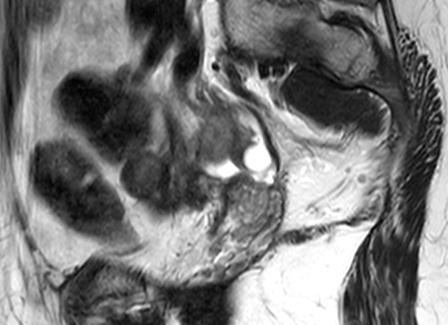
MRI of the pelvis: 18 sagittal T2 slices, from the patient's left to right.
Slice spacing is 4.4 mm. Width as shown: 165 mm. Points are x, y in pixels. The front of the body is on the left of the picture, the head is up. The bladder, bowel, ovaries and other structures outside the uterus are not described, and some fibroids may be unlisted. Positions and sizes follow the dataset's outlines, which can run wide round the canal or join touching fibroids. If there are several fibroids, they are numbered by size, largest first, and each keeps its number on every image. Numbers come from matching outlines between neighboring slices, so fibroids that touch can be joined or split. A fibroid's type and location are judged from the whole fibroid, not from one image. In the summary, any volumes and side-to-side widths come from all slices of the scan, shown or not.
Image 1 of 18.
This image runs through the left lateral part of the uterus.
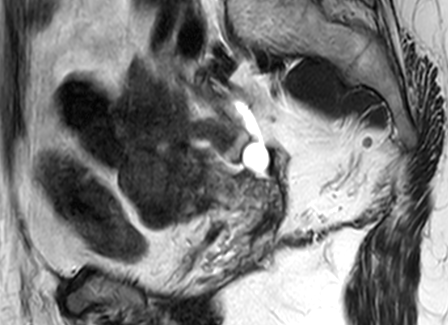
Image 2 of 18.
This image runs through the left lateral part of the uterus, away from the endometrium. At least one leiomyoma is seen. Leiomyoma 7 at (155, 215): 1.2 x 0.9 cm, intramural/subserosal, at the anterior fundus, T2 hypointense to the myometrium.
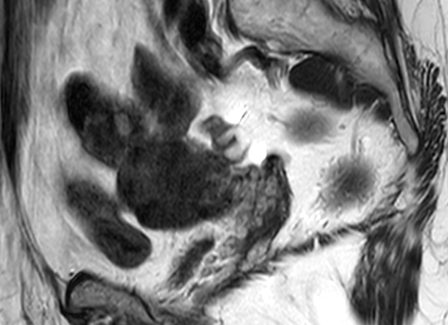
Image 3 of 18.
The slice passes through the left lateral part of the uterus. Four leiomyomas are recorded on this image. Leiomyoma 7 at (142, 211): 10 x 7 mm, intramural/subserosal, in the anterior fundus. Leiomyoma 13 at (138, 152): 9 x 7 mm, intramural/subserosal, in the posterior fundus. Leiomyoma 14 at (179, 150): 7 x 6 mm, intramural/subserosal, in the posterior uterine body. Leiomyoma 19 at (202, 213): 4 x 4 mm, intramural/subserosal, low in the anterior body, near the isthmus.
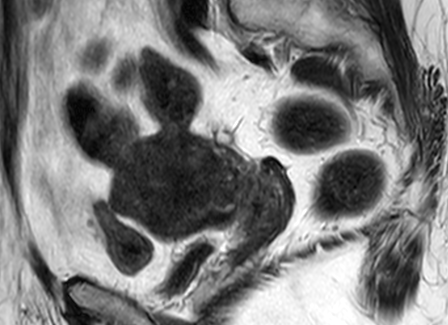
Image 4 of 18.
Level: through the myometrium, at the margin of the endometrial canal. This slice shows at least three leiomyomas. Leiomyoma 11 at (158, 224): 10 x 6 mm, intramural, in the anterior body just below the fundus. Leiomyoma 15 at (215, 217): 7 x 4 mm, intramural, in the anterior isthmus. Leiomyoma 24 at (144, 194): 3 x 3 mm.
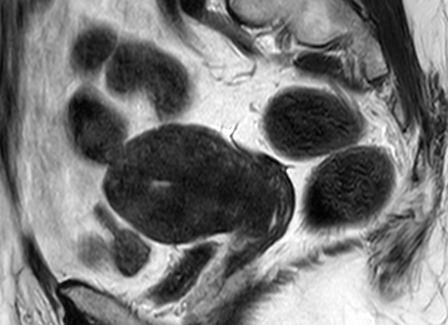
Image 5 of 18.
The plane lies through the myometrium, at the margin of the endometrial canal. At least three leiomyomas are seen. Leiomyoma 9 at (172, 214): 1.1 x 0.7 cm, in the anterior uterine body, T2 hypointense to the myometrium. Leiomyoma 15 at (217, 218): 7 x 6 mm, intramural, at the anterior isthmus. Leiomyoma 21 at (188, 151): 4 x 3 mm, intramural, in the posterior uterine body.
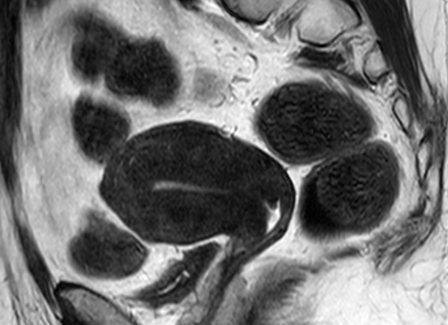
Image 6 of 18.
This image runs along the endocervical canal and up the endometrial canal. Five leiomyomas are recorded on this image. Leiomyoma 9 at (177, 214): 8 x 7 mm, in the anterior uterine body. Leiomyoma 10 at (198, 217): 6 x 6 mm, intramural, low in the anterior body, near the isthmus. Leiomyoma 12 at (192, 140): 9 x 6 mm, intramural, low in the posterior body, near the isthmus. Leiomyoma 16 at (152, 223): 6 x 5 mm, intramural, in the anterior fundus. Leiomyoma 23 at (144, 203): 3 x 3 mm.
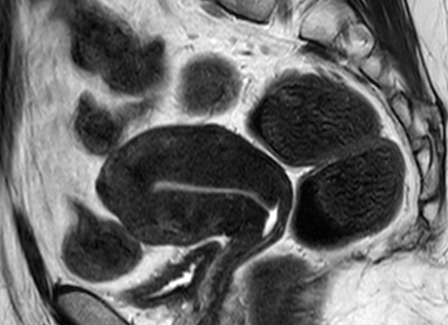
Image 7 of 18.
This image runs through the endometrial and endocervical canals. Five leiomyomas are recorded on this image. Leiomyoma 2 at (222, 147): 3 x 3 mm, in the posterior isthmus. Leiomyoma 8 at (144, 168): 1.1 x 0.8 cm, T2 hypointense to the myometrium. Leiomyoma 9 at (176, 207): 9 x 6 mm, in the anterior body. Leiomyoma 10 at (197, 222): 9 x 7 mm, intramural, low in the anterior body, near the isthmus. Leiomyoma 17 at (102, 189): 6 x 5 mm, intramural/subserosal, at the fundus.
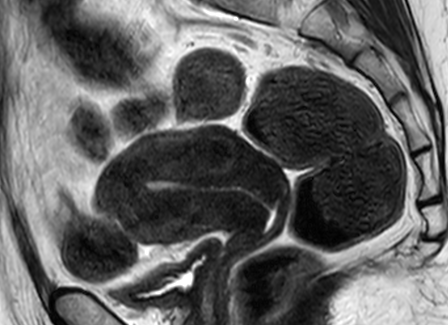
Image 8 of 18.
Level: through the endometrial and endocervical canals. Size of the uterus in this plane: 7.2 x 4.3 cm, leiomyomas included. At least four leiomyomas are seen. Leiomyoma 2 at (217, 156): 1.6 x 1.3 cm, intramural, in the posterior isthmus. Leiomyoma 5 at (227, 211): 1.9 x 1.1 cm, at the anterior isthmus. Leiomyoma 8 at (137, 164): 7 x 6 mm. Leiomyoma 9 at (180, 205): 9 x 8 mm, in the anterior body.
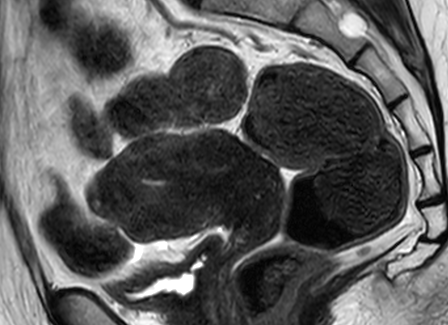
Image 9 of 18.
The slice passes through the edge of the endometrial canal. This slice shows at least five leiomyomas. Leiomyoma 2 at (210, 154): 1.6 x 1.4 cm, intramural, at the posterior isthmus. Leiomyoma 3 at (119, 194): 1.4 x 0.9 cm, intramural/subserosal, in the fundus. Leiomyoma 4 at (147, 220): 1.6 x 1.1 cm, intramural, in the anterior body just below the fundus, T2 isointense to the myometrium. Leiomyoma 18 at (148, 143): 5 x 4 mm, intramural/subserosal, in the posterior fundus. Leiomyoma 22 at (134, 148): 4 x 3 mm, intramural/subserosal, in the posterior fundus.
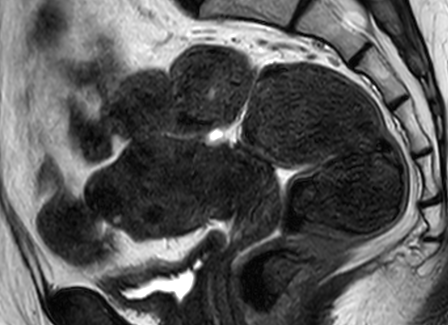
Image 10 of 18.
This image runs through the right lateral part of the uterus, away from the endometrium. Four leiomyomas are recorded on this image. Leiomyoma 3 at (106, 199): 1.3 x 1.2 cm, intramural/subserosal, in the fundus, T2 hypointense to the myometrium. Leiomyoma 4 at (155, 215): 9 x 7 mm, intramural, in the anterior body just below the fundus. Leiomyoma 6 at (135, 165): 1.1 x 0.7 cm, intramural/subserosal, in the posterior fundus. Leiomyoma 20 at (188, 156): 4 x 4 mm, intramural, in the posterior body.
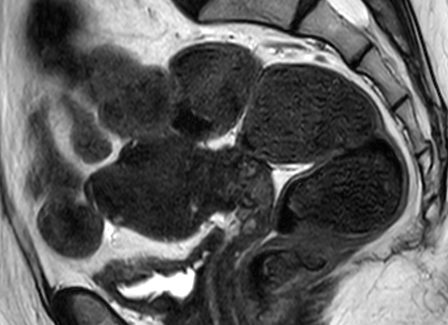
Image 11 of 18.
Level: through the right lateral part of the uterus. This slice shows at least two leiomyomas. Leiomyoma 3 at (109, 194): 1.6 x 1.2 cm, intramural/subserosal, in the fundus. Leiomyoma 6 at (139, 156): 1.5 x 1.0 cm, intramural/subserosal, in the posterior fundus. Both are hypointense to the myometrium on T2.
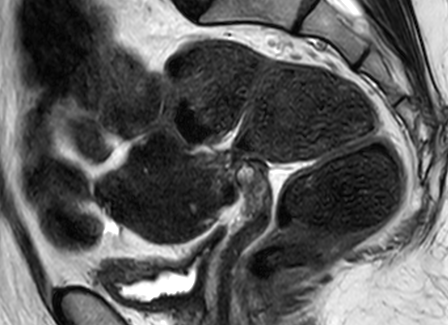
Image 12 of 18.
Level: through the right lateral part of the uterus, away from the endometrium. One leiomyoma is recorded on this image. Leiomyoma 1 at (160, 150): 1.4 x 1.2 cm, intramural/subserosal, high in the right lateral body, near the fundus, T2 hypointense to the myometrium.
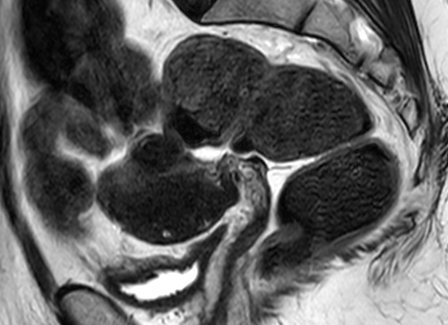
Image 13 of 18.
Level: through the right lateral part of the uterus. At least one leiomyoma is seen. Leiomyoma 1 at (158, 154): 1.8 x 1.4 cm, intramural/subserosal, high in the right lateral body, near the fundus, T2 hypointense to the myometrium.
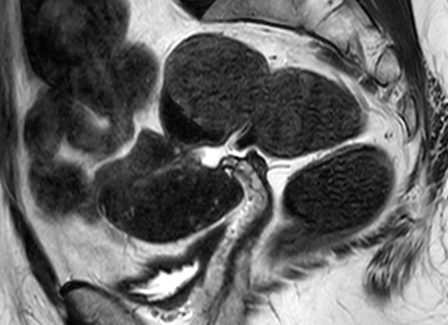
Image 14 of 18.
The slice passes through the right lateral part of the uterus, away from the endometrium. At least one leiomyoma is seen. Leiomyoma 1 at (163, 154): 1.1 x 0.8 cm, in the right lateral body just below the fundus.
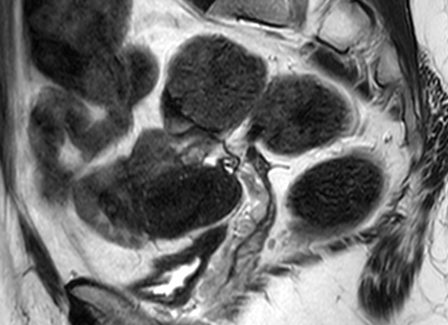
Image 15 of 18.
The plane lies through the right lateral part of the uterus, away from the endometrium.
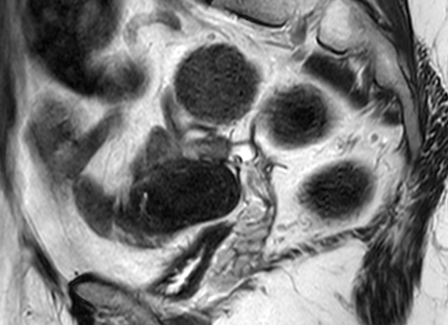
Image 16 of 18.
The plane lies through the right lateral part of the uterus.
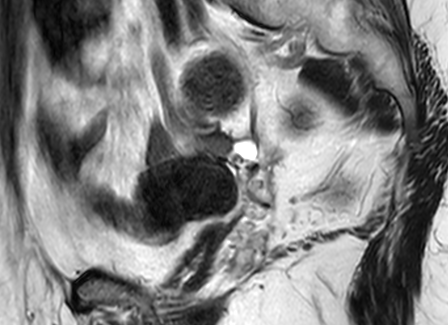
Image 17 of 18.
The plane lies through the right lateral part of the uterus.
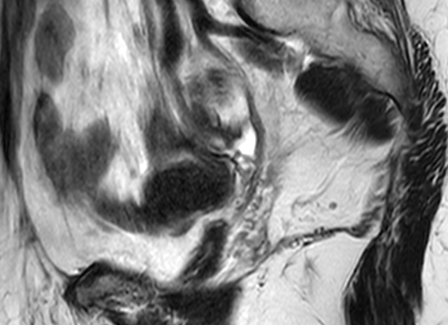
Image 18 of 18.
Level: through the right lateral part of the uterus.
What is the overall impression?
Anteverted uterus. Uterine size with any fibroids: about 7.1 x 4.5 x 7.9 cm, 110 mL. At least 24 leiomyomas are recorded. Leiomyoma 1, the largest (image 13): 1.8 x 1.4 cm, intramural/subserosal, high in the right lateral body, near the fundus, T2 hypointense to the myometrium. Leiomyoma 2 (image 8): 1.6 x 1.3 cm, intramural, at the posterior isthmus. Leiomyoma 3 (image 11): 1.6 x 1.2 cm, intramural/subserosal, in the fundus, T2 hypointense to the myometrium. Total leiomyoma volume is about 10 mL. The diagnosis of leiomyoma was confirmed by pathology.